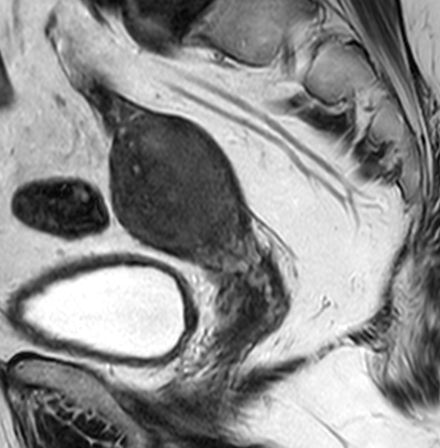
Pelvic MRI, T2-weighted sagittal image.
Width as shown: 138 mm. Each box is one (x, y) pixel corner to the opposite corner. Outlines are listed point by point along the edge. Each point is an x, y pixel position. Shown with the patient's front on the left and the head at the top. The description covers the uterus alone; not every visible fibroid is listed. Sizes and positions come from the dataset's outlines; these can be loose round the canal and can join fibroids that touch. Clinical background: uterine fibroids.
The slice passes through the lateral part of the uterus, away from the endometrium. A myoma measures 28 x 22 mm.
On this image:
- Uterus: outline 147,115 184,118 226,156 249,223 235,265 221,268 144,243 118,220 110,144 127,121
- Myoma: outline 141,156 169,163 186,190 189,214 183,227 172,237 152,234 124,214 119,186 127,164